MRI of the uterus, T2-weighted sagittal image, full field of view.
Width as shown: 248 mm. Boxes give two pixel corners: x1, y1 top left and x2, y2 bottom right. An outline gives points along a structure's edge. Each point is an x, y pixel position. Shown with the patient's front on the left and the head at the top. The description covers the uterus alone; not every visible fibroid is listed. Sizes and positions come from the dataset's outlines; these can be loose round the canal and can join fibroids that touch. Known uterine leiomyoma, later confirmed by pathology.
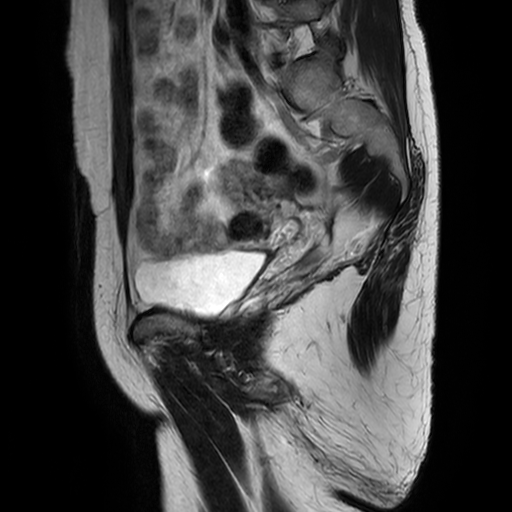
This image runs through the lateral part of the uterus, away from the endometrium. There is a 16 x 14 mm subserosal leiomyoma. It is hypointense to the myometrium on T2.
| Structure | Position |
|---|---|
| whole uterus | box x1=224 y1=164 x2=280 y2=239 |
| leiomyoma | box x1=230 y1=211 x2=261 y2=239 |